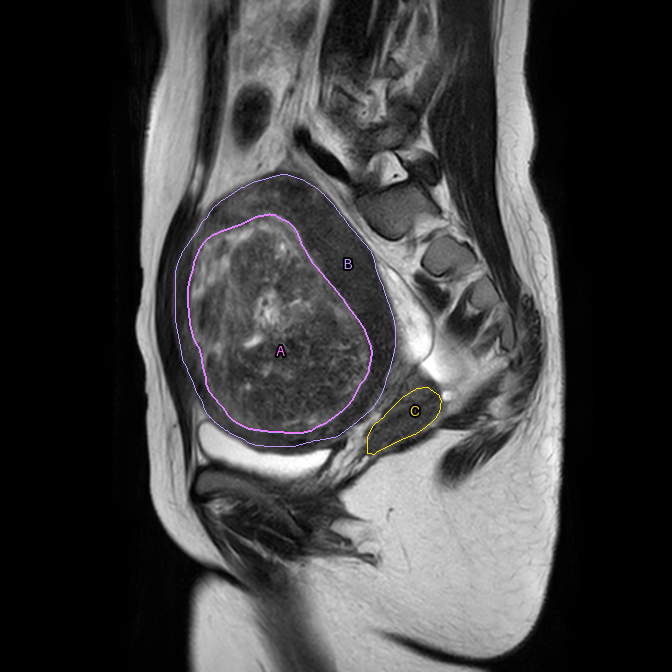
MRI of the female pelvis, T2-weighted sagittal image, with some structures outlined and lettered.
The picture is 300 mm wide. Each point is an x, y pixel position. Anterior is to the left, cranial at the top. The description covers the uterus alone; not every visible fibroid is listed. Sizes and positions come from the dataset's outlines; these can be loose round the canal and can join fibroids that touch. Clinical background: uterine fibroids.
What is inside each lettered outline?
A: fibroid
B: myometrium
C: myometrium
Level: through the lateral part of the uterus, away from the endometrium. A fibroid measures 9.9 x 7.7 cm. It is heterogeneous on T2, with areas of lower and higher signal.